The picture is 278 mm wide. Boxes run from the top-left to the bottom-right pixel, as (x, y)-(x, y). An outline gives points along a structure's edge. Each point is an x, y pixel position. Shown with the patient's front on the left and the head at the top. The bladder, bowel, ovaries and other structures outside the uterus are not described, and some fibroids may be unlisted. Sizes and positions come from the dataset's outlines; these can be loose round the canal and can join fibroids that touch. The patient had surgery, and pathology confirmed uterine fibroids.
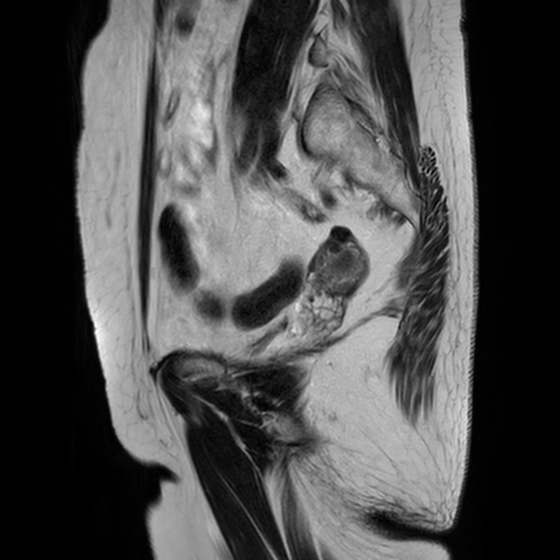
Pelvic MRI, T2-weighted sagittal section, whole slice.
The plane lies through the lateral part of the uterus. This slice shows at least two fibroids. Fibroid 1 at (341, 232): 12 x 7 mm, subserosal, T2 hypointense to the myometrium. Fibroid 2 at (336, 248): 6 x 4 mm, intramural. More than half of fibroid 1 projects beyond the myometrium.